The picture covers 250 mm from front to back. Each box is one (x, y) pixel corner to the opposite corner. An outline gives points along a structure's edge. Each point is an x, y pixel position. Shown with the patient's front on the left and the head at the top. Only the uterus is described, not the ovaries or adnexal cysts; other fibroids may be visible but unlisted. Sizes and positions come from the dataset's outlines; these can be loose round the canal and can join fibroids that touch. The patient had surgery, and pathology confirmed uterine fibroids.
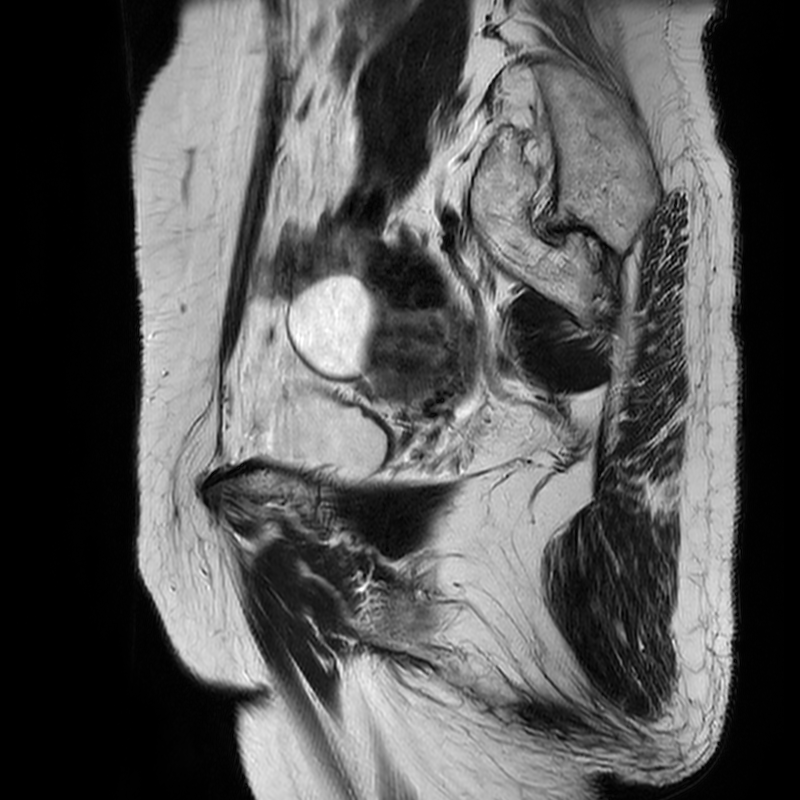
MRI of the uterus, sagittal T2-weighted image, whole slice.
Findings: The slice passes through the lateral part of the uterus, away from the endometrium. There is a 3.2 x 2.6 cm leiomyoma. On T2 it is hypointense relative to the myometrium.
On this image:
- Whole uterus: outline 403,222 438,261 475,332 474,385 441,413 392,410 362,371 361,343 372,320 363,253 375,240 394,245
- Leiomyoma: outline 403,222 429,249 447,277 451,299 442,306 418,312 393,311 365,280 365,248 375,240 395,245
Impression: Uterine leiomyoma, 3.2 x 2.6 cm in this plane.